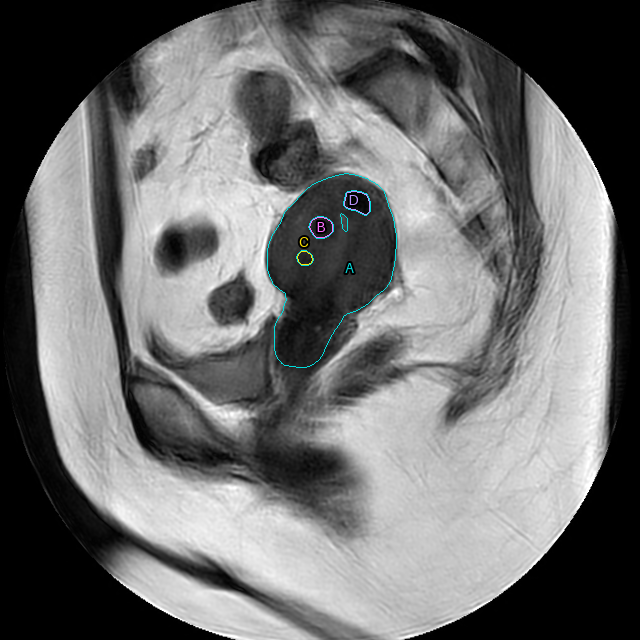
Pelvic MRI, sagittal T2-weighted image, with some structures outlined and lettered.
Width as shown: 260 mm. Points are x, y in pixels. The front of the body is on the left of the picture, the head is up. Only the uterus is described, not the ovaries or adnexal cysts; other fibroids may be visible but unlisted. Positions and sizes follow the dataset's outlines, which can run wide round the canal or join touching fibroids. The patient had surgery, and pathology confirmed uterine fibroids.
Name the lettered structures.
A: myometrium
B: fibroid 2
C: fibroid 3
D: fibroid 1
The plane lies through the edge of the endometrial canal. This slice shows at least three fibroids. Fibroid 1 at (354, 200): 1.2 x 1.0 cm, intramural, T2 hypointense to the myometrium. Fibroid 2 at (321, 227): 1.0 x 0.9 cm, intramural, T2 hypointense to the myometrium. Fibroid 3 at (304, 258): 7 x 6 mm.